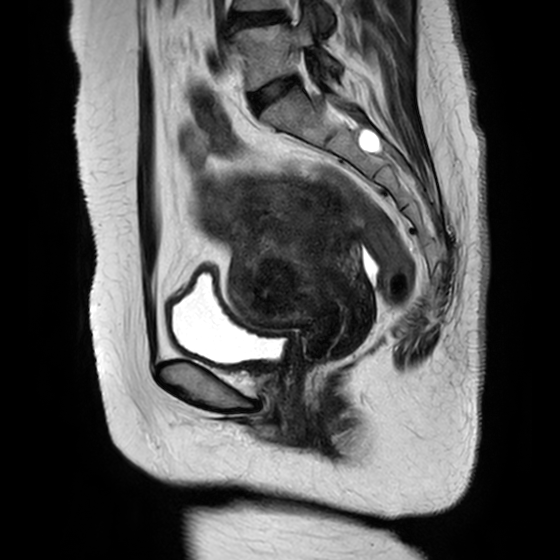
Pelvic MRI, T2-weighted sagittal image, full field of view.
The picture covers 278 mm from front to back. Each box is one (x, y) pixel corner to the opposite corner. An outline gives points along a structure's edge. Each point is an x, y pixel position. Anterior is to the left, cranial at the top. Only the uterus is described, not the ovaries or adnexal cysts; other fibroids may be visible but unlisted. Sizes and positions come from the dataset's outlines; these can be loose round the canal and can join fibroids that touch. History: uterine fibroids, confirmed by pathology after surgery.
Level: through the endocervical canal, with the endometrium out of plane. At least three fibroids are seen. Fibroid 1: 4.7 x 3.5 cm, heterogeneous T2 signal. Fibroid 2: 5.0 x 2.9 cm, T2 isointense to the myometrium. Fibroid 3: 8 x 6 mm, intramural/subserosal.
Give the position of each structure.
The whole uterus occupies outline 210,176 282,176 330,187 342,197 361,225 361,263 373,302 372,322 358,345 334,359 312,358 304,351 297,328 259,323 240,310 227,288 230,249 203,230 189,210 189,190 197,180.
The endocervical canal is seen at outline 339,303 343,305 345,308 344,327 339,337 329,350 328,358 325,359 324,357 328,349 340,331 342,323 342,312.
Fibroid 1 lies at outline 262,252 304,262 311,273 313,288 322,297 323,311 319,315 291,319 264,318 242,301 237,291 239,271 249,258.
Fibroid 2: outline 273,185 321,189 328,195 327,208 289,241 251,232 231,216 229,206 240,194.
Fibroid 3: box (347, 227) to (362, 238).